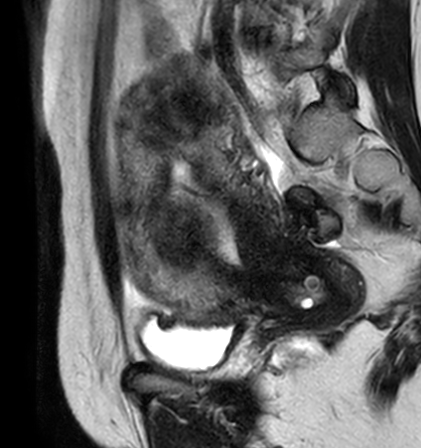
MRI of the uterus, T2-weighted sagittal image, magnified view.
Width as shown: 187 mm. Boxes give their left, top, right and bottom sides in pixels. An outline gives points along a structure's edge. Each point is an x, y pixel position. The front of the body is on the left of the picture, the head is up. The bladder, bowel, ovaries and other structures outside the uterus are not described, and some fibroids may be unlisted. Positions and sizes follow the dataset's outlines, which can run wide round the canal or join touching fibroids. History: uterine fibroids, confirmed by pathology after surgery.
This image runs through the endometrial and endocervical canals. The uterus is 13.9 x 9.6 cm on this image, fibroids included. Two fibroids are recorded on this image. Fibroid 1: 2.9 x 2.8 cm. Fibroid 2: 2.8 x 2.4 cm, in the posterior body just below the fundus. Both are T2 hypointense to the myometrium. There are nabothian cysts, up to 7 mm.
The whole uterus is seen at outline (178, 51) (204, 58) (227, 86) (250, 142) (284, 202) (287, 230) (358, 277) (359, 295) (335, 319) (295, 323) (259, 312) (184, 311) (133, 284) (117, 211) (120, 169) (112, 118) (122, 94).
The endometrial canal lies at outline (176, 159) (187, 160) (195, 183) (216, 196) (226, 206) (233, 242) (242, 268) (230, 263) (210, 247) (210, 226) (198, 205) (185, 200) (170, 201) (161, 205) (169, 190) (171, 165).
The endocervical canal is seen at outline (296, 285) (304, 285) (308, 289) (313, 289) (318, 285) (325, 291) (327, 296) (319, 303) (311, 306) (313, 300) (310, 297) (303, 299) (300, 302) (301, 306) (294, 305) (290, 301) (287, 291).
Fibroid 1 lies at outline (178, 201) (198, 206) (209, 226) (208, 250) (202, 256) (188, 262) (174, 262) (164, 258) (157, 251) (150, 234) (157, 211) (163, 205).
Fibroid 2 is seen at outline (175, 91) (194, 91) (212, 102) (211, 122) (196, 138) (170, 138) (154, 121) (157, 102).
Nabothian cyst 1: box left=304, top=276, right=318, bottom=288.
Nabothian cyst 2 lies at box left=301, top=298, right=312, bottom=309.